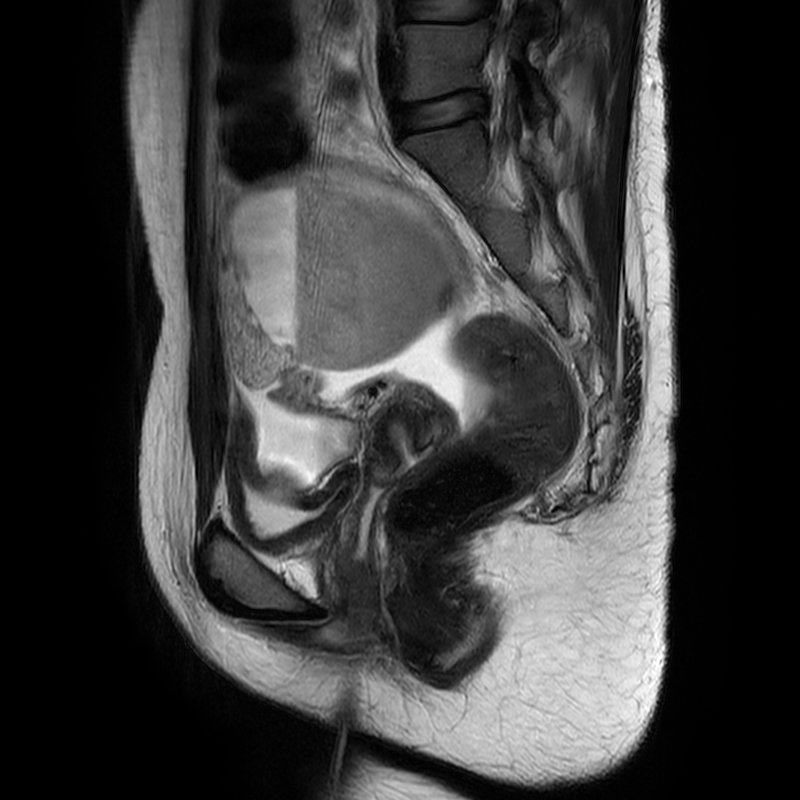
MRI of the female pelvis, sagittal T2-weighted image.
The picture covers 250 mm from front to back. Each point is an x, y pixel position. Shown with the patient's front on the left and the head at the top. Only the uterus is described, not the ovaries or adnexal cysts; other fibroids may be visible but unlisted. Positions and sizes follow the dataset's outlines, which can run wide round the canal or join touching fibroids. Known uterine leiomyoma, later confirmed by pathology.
Level: through the cervix, with little or none of the uterine body in plane.
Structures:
- Cervical stroma: (385, 464)
- Endocervical canal: (400, 434)